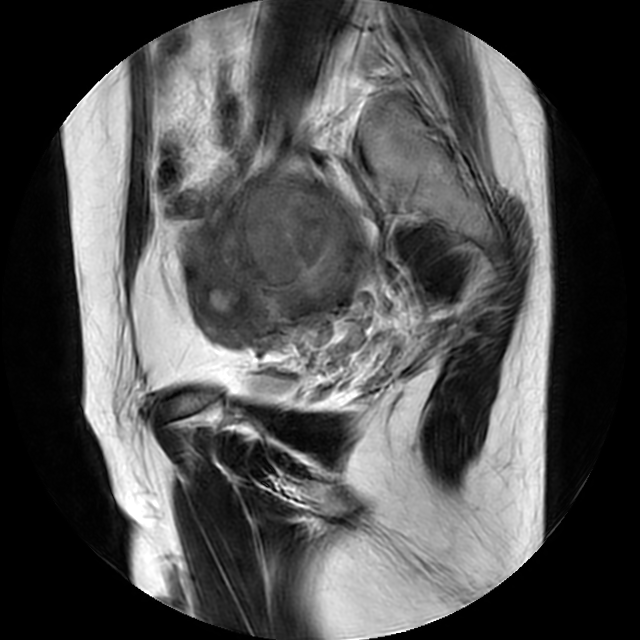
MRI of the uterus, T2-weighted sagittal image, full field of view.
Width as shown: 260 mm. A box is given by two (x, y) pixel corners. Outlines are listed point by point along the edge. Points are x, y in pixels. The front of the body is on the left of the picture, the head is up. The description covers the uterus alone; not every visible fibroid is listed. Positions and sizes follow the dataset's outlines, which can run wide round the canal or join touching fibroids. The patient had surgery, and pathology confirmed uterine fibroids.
Findings: The plane lies through the edge of the endometrial canal. A 3.9 x 3.5 cm myoma is seen in the posterior uterine body. It is about isointense to the myometrium on T2.
Impression: Uterine myoma, 3.9 x 3.5 cm in this plane.